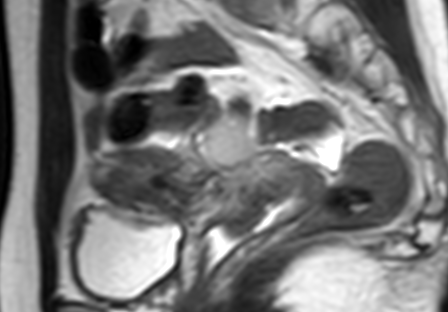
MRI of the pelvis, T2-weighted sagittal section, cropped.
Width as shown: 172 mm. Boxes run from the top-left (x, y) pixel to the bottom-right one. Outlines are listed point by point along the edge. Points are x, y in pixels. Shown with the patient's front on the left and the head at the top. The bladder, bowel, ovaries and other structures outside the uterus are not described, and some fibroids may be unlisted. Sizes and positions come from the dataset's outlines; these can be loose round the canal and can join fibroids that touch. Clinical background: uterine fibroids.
This image runs through the lateral part of the uterus, away from the endometrium.
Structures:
- Whole uterus (part 1): outline 150,150 166,150 187,167 195,187 191,203 181,209 138,209 111,199 93,181 99,158
- Whole uterus (part 2): outline 283,171 289,171 299,177 295,187 274,209 258,217 244,228 232,232 230,217 240,191 246,185 266,175